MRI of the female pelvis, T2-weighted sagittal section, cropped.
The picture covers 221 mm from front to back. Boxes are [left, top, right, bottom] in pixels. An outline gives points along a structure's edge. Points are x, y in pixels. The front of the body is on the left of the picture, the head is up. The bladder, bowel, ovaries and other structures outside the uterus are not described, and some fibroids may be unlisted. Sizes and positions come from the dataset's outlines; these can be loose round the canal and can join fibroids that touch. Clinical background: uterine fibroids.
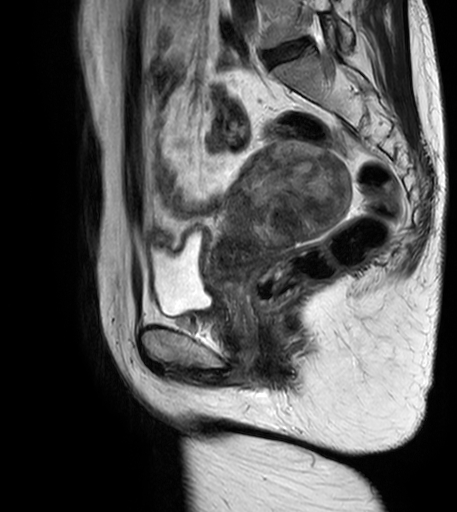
The slice passes through the edge of the endometrial canal. This slice shows at least four fibroids. Fibroid 1: 15 x 14 mm, intramural, in the posterior body just below the fundus, T2 hypointense to the myometrium. Fibroid 2: 14 x 13 mm, low in the posterior body, near the isthmus, T2 hypointense to the myometrium. Fibroid 3: 14 x 8 mm, intramural/subserosal, at the fundus, T2 hypointense to the myometrium. Fibroid 4: 8 x 6 mm, intramural, at the posterior fundus.
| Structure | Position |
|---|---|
| uterus | outline 281,140 327,149 347,168 351,200 346,215 321,234 281,251 236,267 214,269 209,255 222,233 223,196 240,177 248,156 |
| endometrial canal | box [293, 162, 310, 170] |
| fibroid 1 | outline 323,196 331,198 332,203 327,220 322,223 318,223 307,215 305,208 306,200 |
| fibroid 2 | outline 277,209 290,210 296,214 297,221 293,230 289,232 279,232 271,228 270,218 272,213 |
| fibroid 3 | box [317, 155, 344, 170] |
| fibroid 4 | box [330, 181, 343, 196] |